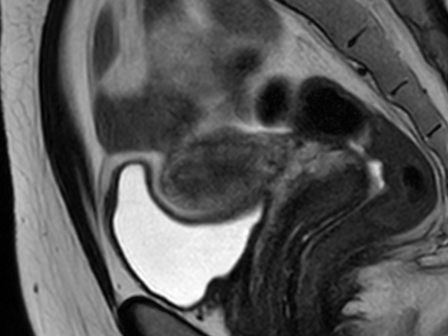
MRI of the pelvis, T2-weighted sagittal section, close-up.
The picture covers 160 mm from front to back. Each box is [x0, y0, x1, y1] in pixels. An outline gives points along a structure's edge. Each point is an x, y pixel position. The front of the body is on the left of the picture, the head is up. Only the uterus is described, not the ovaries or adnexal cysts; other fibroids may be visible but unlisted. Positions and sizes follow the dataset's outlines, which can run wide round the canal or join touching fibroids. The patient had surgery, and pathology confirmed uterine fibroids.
The slice passes through the lateral part of the uterus.
The uterus with any fibroids (part 1) lies at box [160, 126, 292, 211].
Uterus with any fibroids (part 2): box [280, 168, 357, 227].